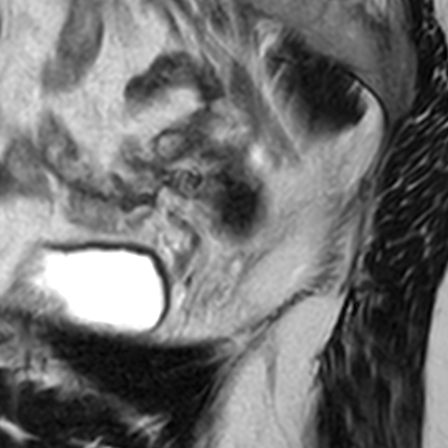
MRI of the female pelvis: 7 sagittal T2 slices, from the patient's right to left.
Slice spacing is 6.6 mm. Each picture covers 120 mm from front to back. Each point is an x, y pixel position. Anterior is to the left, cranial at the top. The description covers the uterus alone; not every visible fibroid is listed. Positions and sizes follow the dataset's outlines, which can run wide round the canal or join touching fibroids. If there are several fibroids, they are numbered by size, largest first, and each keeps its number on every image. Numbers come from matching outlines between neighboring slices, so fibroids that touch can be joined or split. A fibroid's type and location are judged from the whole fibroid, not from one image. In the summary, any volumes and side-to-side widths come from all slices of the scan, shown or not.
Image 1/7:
The slice passes through fibroid tissue at the edge of the uterus. At least one leiomyoma is seen. Leiomyoma 1: 1.4 x 1.1 cm, in the right lateral body just above the isthmus, T2 hypointense to the myometrium. Points: leiomyoma 1 (237, 204).
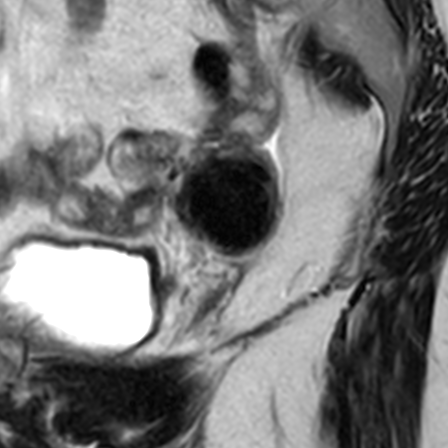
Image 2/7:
Level: through the right lateral part of the uterus. One leiomyoma is recorded on this image. Leiomyoma 1: 2.7 x 2.4 cm, intramural/subserosal, low in the right lateral body, near the isthmus, T2 hypointense to the myometrium. Points: myometrium (182, 202), leiomyoma 1 (228, 195).
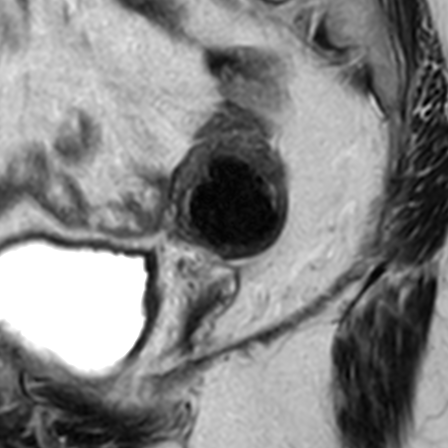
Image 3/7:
The slice passes through the right lateral part of the uterus, away from the endometrium. One leiomyoma is recorded on this image. Leiomyoma 1: 2.6 x 2.3 cm, intramural/subserosal, in the right lateral body just above the isthmus, T2 hypointense to the myometrium. Points: myometrium (263, 158), leiomyoma 1 (234, 206).
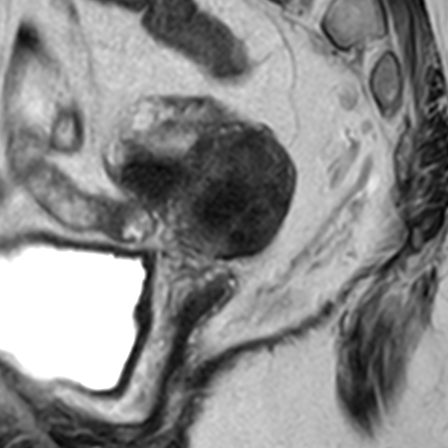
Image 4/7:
The slice passes through the right lateral part of the uterus. Two leiomyomas are recorded on this image. Leiomyoma 1: 1.6 x 1.2 cm, in the right lateral body just above the isthmus. Leiomyoma 2: 1.7 x 1.3 cm, low in the anterior body, near the isthmus. Both are hypointense to the myometrium on T2. Points: myometrium (252, 154), leiomyoma 1 (223, 200), leiomyoma 2 (154, 182).
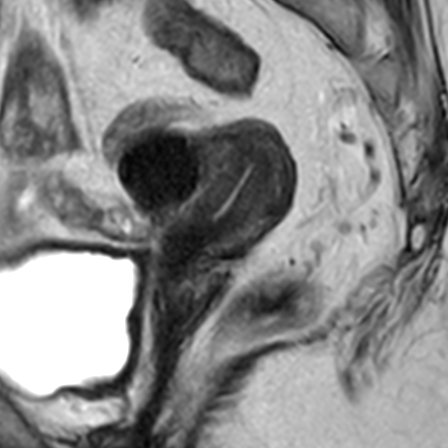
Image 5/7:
Level: through the body of the uterus and its endometrium. At least one leiomyoma is seen. Leiomyoma 2: 2.3 x 2.2 cm, in the anterior body just above the isthmus, T2 hypointense to the myometrium. Points: myometrium (223, 154), endometrium (252, 165), leiomyoma 2 (160, 173).
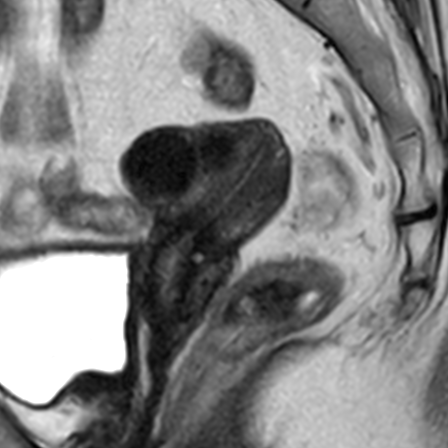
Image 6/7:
The plane lies through the endometrial and endocervical canals. This slice shows at least two leiomyomas. Leiomyoma 2: 2.2 x 2.0 cm, in the anterior body just above the isthmus. Leiomyoma 3: 1.2 x 1.0 cm, intramural/subserosal, in the anterior body. Both are T2 hypointense to the myometrium. Points: myometrium (223, 226), endocervical canal (169, 263), endometrium (258, 158), leiomyoma 2 (160, 163), leiomyoma 3 (217, 150).
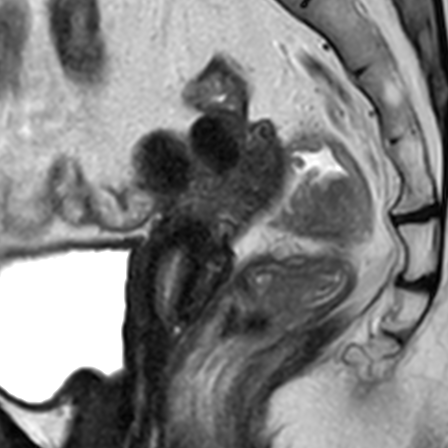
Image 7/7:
The plane lies through the endocervical canal, with the endometrium out of plane. This slice shows at least two leiomyomas. Leiomyoma 2: 1.9 x 1.8 cm, in the anterior body just above the isthmus. Leiomyoma 3: 1.7 x 1.2 cm, intramural/subserosal, in the anterior body, T2 hypointense to the myometrium. Points: myometrium (217, 204), endocervical canal (174, 269), leiomyoma 2 (160, 158), leiomyoma 3 (208, 139).
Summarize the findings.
- The uterus measures 6.4 x 4.5 cm on its largest sagittal section.
- There are at least three leiomyomas.
- Leiomyoma 1, the largest (image 2): 2.7 x 2.4 cm, intramural/subserosal, in the right lateral body just above the isthmus, T2 hypointense to the myometrium.
- Leiomyoma 2 (image 5): 2.3 x 2.2 cm, low in the anterior body, near the isthmus, T2 hypointense to the myometrium.
- Leiomyoma 3 (image 7): 1.7 x 1.2 cm, intramural/subserosal, in the anterior body, T2 hypointense to the myometrium.